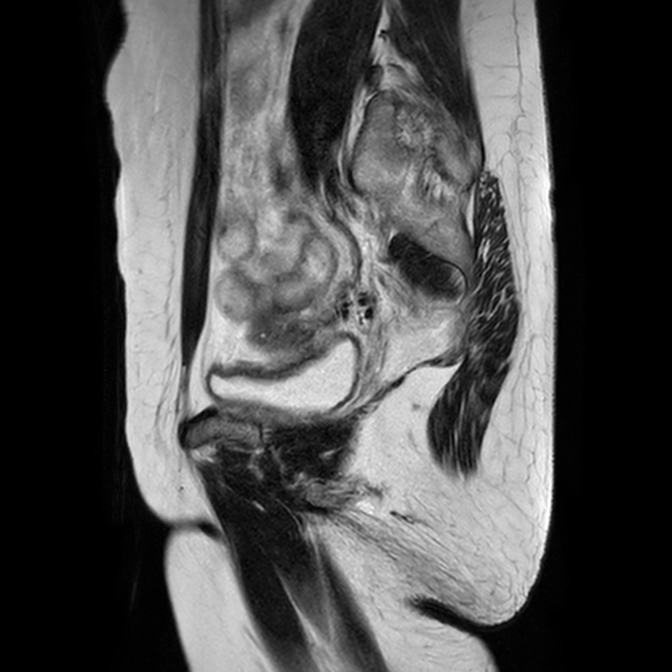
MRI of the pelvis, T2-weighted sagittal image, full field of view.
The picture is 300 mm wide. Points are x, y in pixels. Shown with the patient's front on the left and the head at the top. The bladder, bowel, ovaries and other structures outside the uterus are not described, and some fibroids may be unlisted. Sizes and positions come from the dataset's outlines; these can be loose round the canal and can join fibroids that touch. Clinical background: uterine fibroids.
The slice passes through the lateral part of the uterus, away from the endometrium.
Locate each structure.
The myometrium is seen at (286, 330).